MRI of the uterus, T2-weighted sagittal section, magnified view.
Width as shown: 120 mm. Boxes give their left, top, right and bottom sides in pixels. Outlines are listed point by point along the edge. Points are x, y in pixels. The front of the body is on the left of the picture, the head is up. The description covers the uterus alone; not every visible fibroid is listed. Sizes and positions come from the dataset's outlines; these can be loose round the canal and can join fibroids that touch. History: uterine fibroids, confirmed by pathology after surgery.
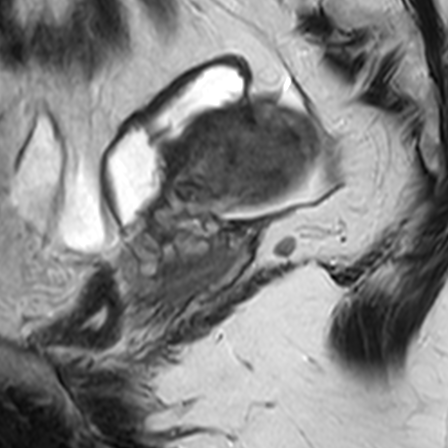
The plane lies through the lateral part of the uterus, away from the endometrium.
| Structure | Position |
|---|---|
| uterus | box left=172, top=101, right=319, bottom=210 |